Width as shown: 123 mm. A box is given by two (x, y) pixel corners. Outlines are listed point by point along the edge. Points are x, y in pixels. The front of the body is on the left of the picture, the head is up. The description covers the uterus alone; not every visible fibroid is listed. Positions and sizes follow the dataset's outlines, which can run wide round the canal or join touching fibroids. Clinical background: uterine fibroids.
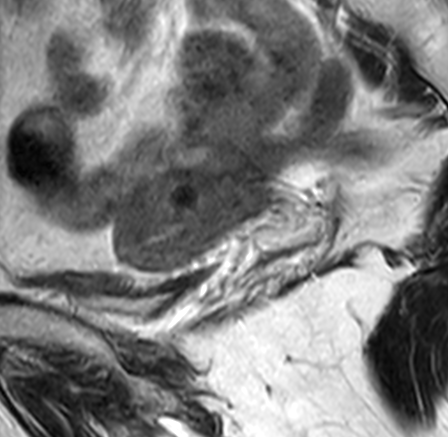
MRI of the uterus, T2-weighted sagittal image, magnified view.
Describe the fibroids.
An 8 x 7 mm intramural leiomyoma is seen at (184, 196).
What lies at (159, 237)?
Endometrial canal.
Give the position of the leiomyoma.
Box (171, 187)-(197, 207).
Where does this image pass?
The plane lies through the edge of the endometrial canal.